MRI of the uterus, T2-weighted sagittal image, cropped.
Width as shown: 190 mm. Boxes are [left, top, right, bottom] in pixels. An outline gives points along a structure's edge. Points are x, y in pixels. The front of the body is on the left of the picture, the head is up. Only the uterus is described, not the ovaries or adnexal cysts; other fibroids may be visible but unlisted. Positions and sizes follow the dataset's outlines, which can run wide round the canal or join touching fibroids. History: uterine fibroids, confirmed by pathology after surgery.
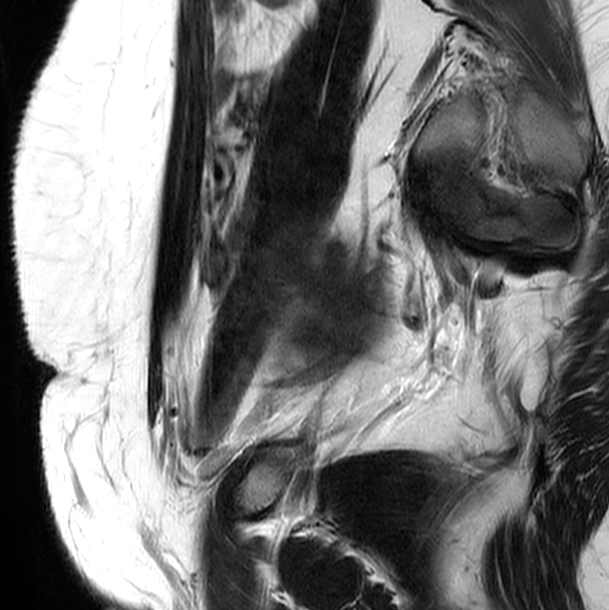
The plane lies through the lateral part of the uterus.
The uterus is seen at box [255, 219, 396, 369].